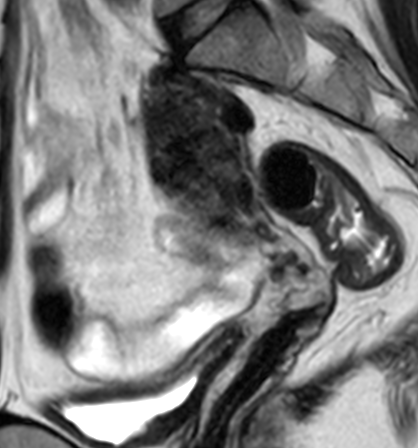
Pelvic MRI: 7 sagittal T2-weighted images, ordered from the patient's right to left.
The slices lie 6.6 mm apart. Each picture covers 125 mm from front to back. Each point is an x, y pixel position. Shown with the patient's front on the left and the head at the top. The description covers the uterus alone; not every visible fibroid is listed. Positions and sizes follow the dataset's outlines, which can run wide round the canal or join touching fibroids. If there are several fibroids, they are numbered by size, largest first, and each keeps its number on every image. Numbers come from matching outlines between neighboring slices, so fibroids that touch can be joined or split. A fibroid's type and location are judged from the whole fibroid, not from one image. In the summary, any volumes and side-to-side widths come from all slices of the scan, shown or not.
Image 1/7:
Level: through the right lateral part of the uterus. One myoma is recorded on this image. Myoma 3 at (234, 116): 10 x 10 mm, intramural/subserosal, in the posterior uterine body, T2 hypointense to the myometrium.
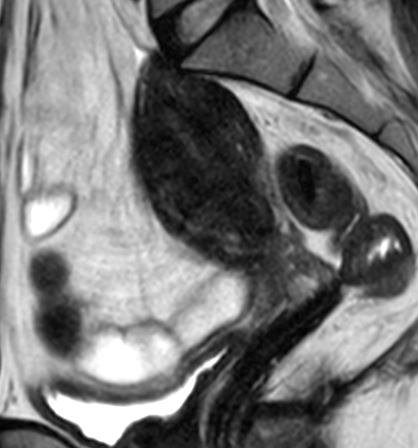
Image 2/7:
This image runs through the body of the uterus and its endometrium. Two myomas are recorded on this image. Myoma 1 at (169, 145): 9 x 7 mm, at the anterior fundus. Myoma 4 at (221, 100): 14 x 6 mm, intramural/subserosal, in the posterior body just below the fundus, T2 hypointense to the myometrium.
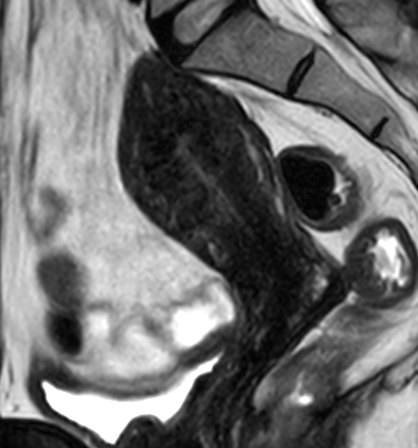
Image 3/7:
Level: through the endometrial canal. At least one myoma is seen. Myoma 1 at (156, 143): 13 x 11 mm, at the anterior fundus.
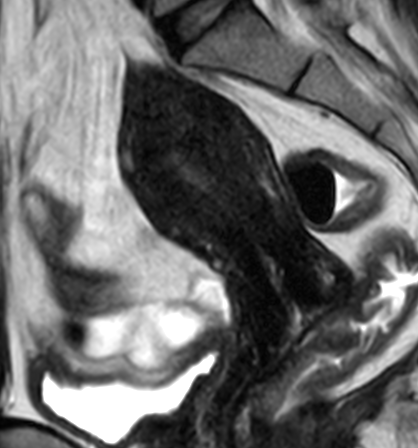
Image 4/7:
The plane lies along the endocervical canal and up the endometrial canal. Two myomas are recorded on this image. Myoma 1 at (146, 148): 11 x 11 mm, at the anterior fundus. Myoma 2 at (204, 105): 15 x 9 mm, intramural/subserosal, in the posterior fundus, T2 hypointense to the myometrium.
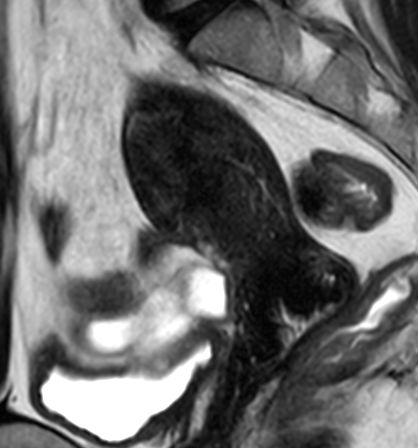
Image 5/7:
The slice passes through the cervix and its canal but beside the endometrium.
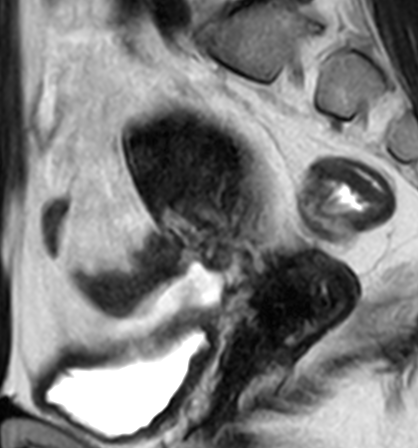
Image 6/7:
The slice passes through the left lateral part of the uterus.
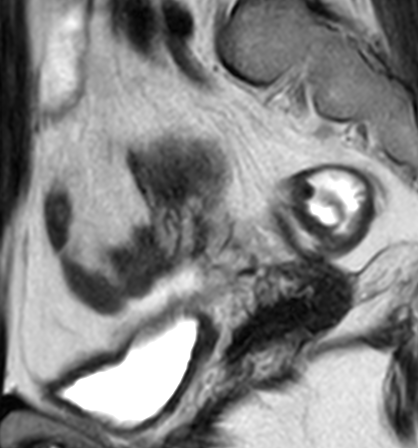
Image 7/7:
This image runs through the left lateral part of the uterus, away from the endometrium.
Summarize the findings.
The uterus lies anteverted. With any fibroids the uterus measures about 97 x 46 x 46 mm (two sagittal diameters x width) and 100 mL. There are at least four myomas. Myoma 1, the largest (image 3): 13 x 11 mm, at the anterior fundus. Myoma 2 (image 4): 15 x 9 mm, intramural/subserosal, at the posterior fundus, T2 hypointense to the myometrium. Myoma 3 (image 1): 10 x 10 mm, intramural/subserosal, in the posterior body, T2 hypointense to the myometrium. The diagnosis of leiomyoma was confirmed by pathology.